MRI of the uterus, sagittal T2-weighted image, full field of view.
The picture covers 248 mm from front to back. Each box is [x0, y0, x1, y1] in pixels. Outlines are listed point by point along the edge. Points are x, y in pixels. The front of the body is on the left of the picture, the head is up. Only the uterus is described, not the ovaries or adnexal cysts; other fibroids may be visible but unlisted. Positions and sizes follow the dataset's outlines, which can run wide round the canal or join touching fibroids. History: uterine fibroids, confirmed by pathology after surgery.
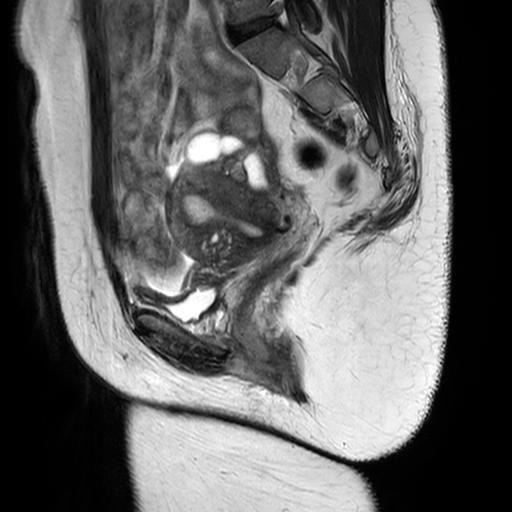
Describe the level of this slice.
This image runs through the body of the uterus and its endometrium.
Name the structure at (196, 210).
Endometrium.
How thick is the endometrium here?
The endometrium is about 10 mm thick on this image.
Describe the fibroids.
A 2.2 x 1.8 cm leiomyoma is seen in the anterior body just above the isthmus at (221, 246). It is heterogeneous on T2, with areas of lower and higher signal.
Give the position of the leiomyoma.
Box [199, 230, 243, 266].